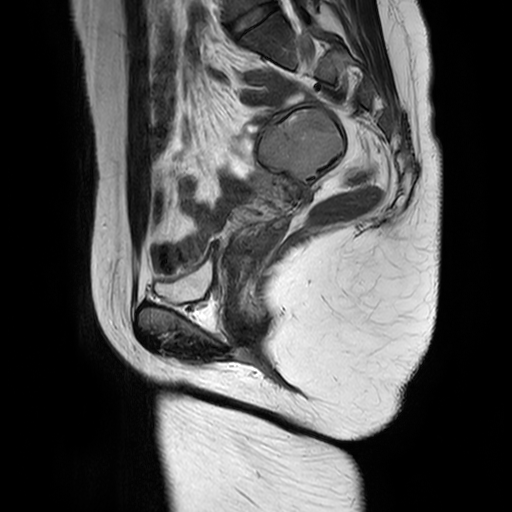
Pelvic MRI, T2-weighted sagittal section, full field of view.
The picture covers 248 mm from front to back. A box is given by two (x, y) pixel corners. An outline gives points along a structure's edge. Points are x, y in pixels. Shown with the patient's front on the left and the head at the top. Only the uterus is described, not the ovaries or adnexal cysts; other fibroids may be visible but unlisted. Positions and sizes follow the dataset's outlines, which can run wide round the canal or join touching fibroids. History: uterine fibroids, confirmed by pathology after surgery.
The plane lies through fibroid tissue at the edge of the uterus. There is a 42 x 36 mm fibroid.
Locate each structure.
Fibroid: box (257, 107)-(342, 182).